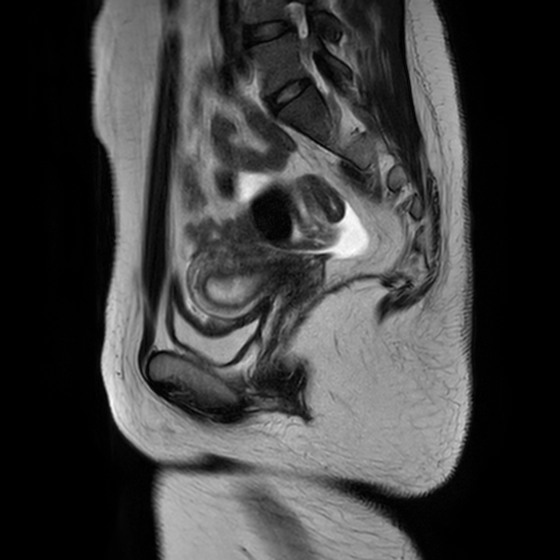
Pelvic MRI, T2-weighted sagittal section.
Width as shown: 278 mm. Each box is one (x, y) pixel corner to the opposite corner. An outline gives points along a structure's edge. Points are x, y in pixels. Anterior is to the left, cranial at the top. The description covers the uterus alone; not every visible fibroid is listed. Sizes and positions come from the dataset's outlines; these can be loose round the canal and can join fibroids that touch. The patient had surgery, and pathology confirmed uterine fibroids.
Level: through the body of the uterus and its endometrium. There is a 6 x 4 mm intramural leiomyoma in the posterior body just below the fundus. It lies 9 mm from the endometrium. The endometrium is about 9 mm thick on this image.
The uterus is seen at outline 229,239 250,240 291,254 314,257 322,266 321,280 311,289 288,300 282,299 276,291 237,316 211,315 191,298 187,284 188,270 203,247.
The endometrium is seen at outline 267,271 270,271 260,285 241,301 217,302 207,294 206,280 210,277 244,276.
The leiomyoma lies at box (207, 250) to (216, 258).